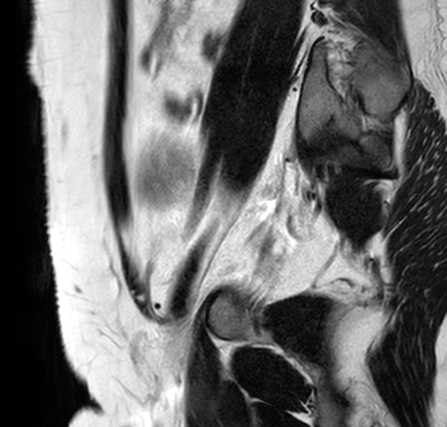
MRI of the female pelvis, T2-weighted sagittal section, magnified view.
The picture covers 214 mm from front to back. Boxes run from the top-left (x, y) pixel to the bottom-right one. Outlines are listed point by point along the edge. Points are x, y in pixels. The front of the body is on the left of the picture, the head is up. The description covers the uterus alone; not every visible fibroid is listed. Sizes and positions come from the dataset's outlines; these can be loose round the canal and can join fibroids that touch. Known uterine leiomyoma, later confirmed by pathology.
The plane lies through the lateral part of the uterus, away from the endometrium.
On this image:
- Uterus: outline 157,137 174,141 184,148 193,167 193,184 188,194 180,201 164,207 146,203 139,194 140,154 144,145